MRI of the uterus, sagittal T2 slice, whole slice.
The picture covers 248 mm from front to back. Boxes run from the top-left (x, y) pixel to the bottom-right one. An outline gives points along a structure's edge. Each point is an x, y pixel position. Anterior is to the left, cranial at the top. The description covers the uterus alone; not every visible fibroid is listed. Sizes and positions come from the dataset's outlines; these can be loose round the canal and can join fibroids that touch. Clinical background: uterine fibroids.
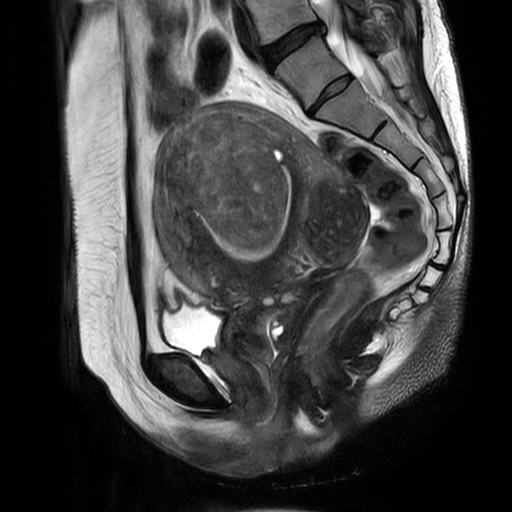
The slice passes along the endocervical canal and up the endometrial canal. At least two fibroids are seen. Fibroid 1 at (240, 186): 69 x 45 mm, submucosal. Fibroid 2 at (339, 214): 42 x 32 mm, intramural/subserosal, T2 hypointense to the myometrium. Fibroid 1 borders the endometrium but lies partly within the myometrium. There are nabothian cysts, up to 8 mm.